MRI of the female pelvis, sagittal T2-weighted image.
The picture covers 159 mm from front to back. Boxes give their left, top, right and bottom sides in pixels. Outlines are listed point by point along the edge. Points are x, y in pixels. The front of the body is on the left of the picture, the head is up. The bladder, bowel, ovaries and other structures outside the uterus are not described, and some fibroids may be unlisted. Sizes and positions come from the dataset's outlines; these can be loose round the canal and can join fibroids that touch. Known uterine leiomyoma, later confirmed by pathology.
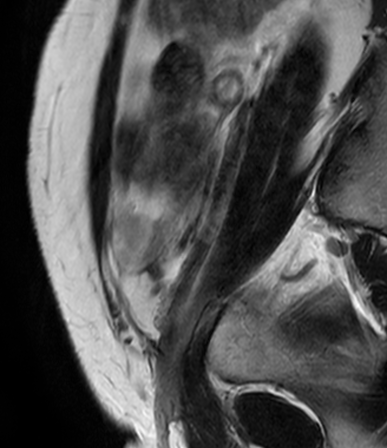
Findings: This image runs through a fibroid, away from the endometrium. There is a 31 x 22 mm fibroid. This slice cuts it off-center. It is hypointense to the myometrium on T2.
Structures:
- Fibroid: outline (183, 122) (198, 125) (203, 131) (205, 158) (196, 189) (176, 196) (163, 185) (155, 156) (161, 129)
Impression: Uterine fibroid, 31 x 22 mm in this plane.